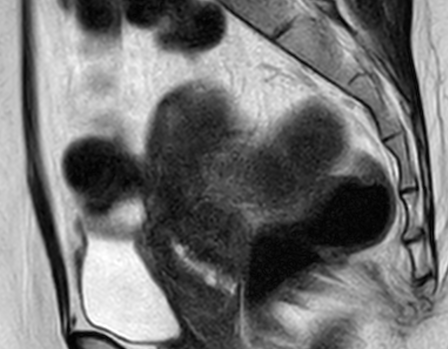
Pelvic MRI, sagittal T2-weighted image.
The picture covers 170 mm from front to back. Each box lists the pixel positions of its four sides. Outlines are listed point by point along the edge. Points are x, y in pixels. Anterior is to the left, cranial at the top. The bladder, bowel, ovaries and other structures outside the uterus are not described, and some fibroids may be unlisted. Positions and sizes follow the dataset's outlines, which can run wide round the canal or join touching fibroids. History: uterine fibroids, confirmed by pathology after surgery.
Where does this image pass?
The slice passes through the cervix and its canal but beside the endometrium.
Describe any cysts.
At least three nabothian cysts are seen, the largest 6 mm.
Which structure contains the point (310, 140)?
Leiomyoma.
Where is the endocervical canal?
Outline (170, 233) (195, 259) (213, 264) (220, 274) (229, 276) (234, 282) (234, 290) (232, 287) (230, 293) (226, 294) (220, 287) (214, 286) (216, 280) (212, 276) (215, 274) (213, 269) (208, 270) (205, 281) (198, 273) (187, 272) (175, 257).
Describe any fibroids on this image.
There is a 43 x 28 mm leiomyoma. This slice cuts it off-center. It is heterogeneous on T2, with areas of lower and higher signal.